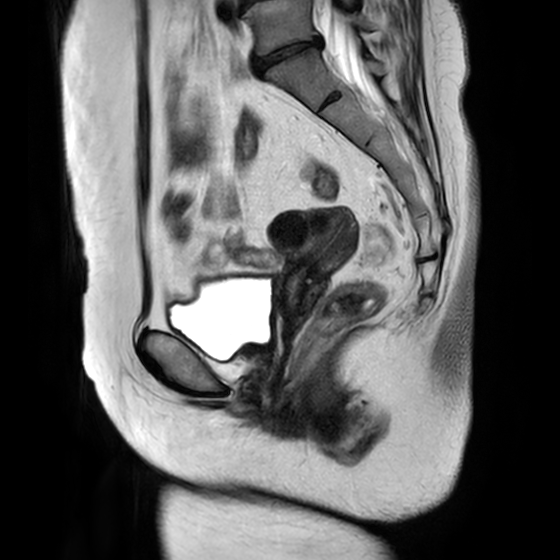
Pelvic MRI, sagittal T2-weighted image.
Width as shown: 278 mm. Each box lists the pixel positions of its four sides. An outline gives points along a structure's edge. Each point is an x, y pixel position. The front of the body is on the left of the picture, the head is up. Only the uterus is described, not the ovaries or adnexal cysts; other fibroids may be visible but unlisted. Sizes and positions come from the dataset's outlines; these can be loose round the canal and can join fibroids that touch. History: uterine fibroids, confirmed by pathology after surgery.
This image runs through the endometrial and endocervical canals. The uterus is 6.4 x 4.5 cm on this image, myomas included. Two myomas are recorded on this image. Myoma 1: 2.2 x 2.0 cm, intramural/subserosal, in the anterior body just above the isthmus. Myoma 2: 1.2 x 1.0 cm, in the anterior body. Both are T2 hypointense to the myometrium. Myoma 1 lies mostly within the myometrium and has a subserosal part.
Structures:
- Uterus with any fibroids: outline (333, 206) (348, 207) (358, 222) (355, 254) (330, 276) (307, 315) (283, 316) (274, 306) (273, 288) (287, 256) (272, 245) (267, 228) (284, 211)
- Endocervical canal: outline (303, 266) (308, 267) (306, 268) (306, 272) (300, 283) (301, 289) (296, 293) (298, 296) (298, 302) (294, 305) (289, 301) (286, 281) (292, 273) (295, 274)
- Endometrium: outline (343, 220) (345, 220) (345, 222) (343, 225) (342, 229) (336, 236) (335, 239) (331, 243) (331, 244) (325, 250) (323, 250) (326, 245) (329, 243) (331, 239) (337, 232) (340, 225) (343, 222)
- Myoma 1: outline (284, 211) (299, 214) (308, 222) (305, 241) (297, 248) (280, 249) (272, 245) (267, 232) (269, 224)
- Myoma 2: outline (314, 214) (323, 215) (328, 219) (327, 222) (329, 224) (329, 231) (326, 234) (313, 232) (313, 229) (310, 226) (310, 221)